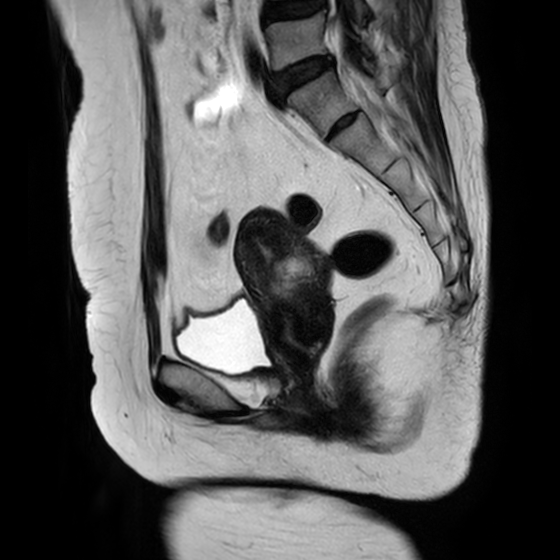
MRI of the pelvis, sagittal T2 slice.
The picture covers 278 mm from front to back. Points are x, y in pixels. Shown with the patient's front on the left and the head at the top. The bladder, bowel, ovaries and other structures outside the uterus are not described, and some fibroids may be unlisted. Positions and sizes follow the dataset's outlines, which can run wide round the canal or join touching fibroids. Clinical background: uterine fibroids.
The slice passes along the endocervical canal and up the endometrial canal. Size of the uterus in this plane: 8.6 x 4.6 cm, fibroids included. There is a 2.6 x 2.2 cm fibroid. It is larger on neighboring slices. It has heterogeneous T2 signal.
[{"name": "myometrium", "at": "(311, 312)"}, {"name": "endocervical canal", "at": "(312, 351)"}, {"name": "endometrial canal", "at": "(267, 253)"}, {"name": "fibroid", "at": "(288, 276)"}]